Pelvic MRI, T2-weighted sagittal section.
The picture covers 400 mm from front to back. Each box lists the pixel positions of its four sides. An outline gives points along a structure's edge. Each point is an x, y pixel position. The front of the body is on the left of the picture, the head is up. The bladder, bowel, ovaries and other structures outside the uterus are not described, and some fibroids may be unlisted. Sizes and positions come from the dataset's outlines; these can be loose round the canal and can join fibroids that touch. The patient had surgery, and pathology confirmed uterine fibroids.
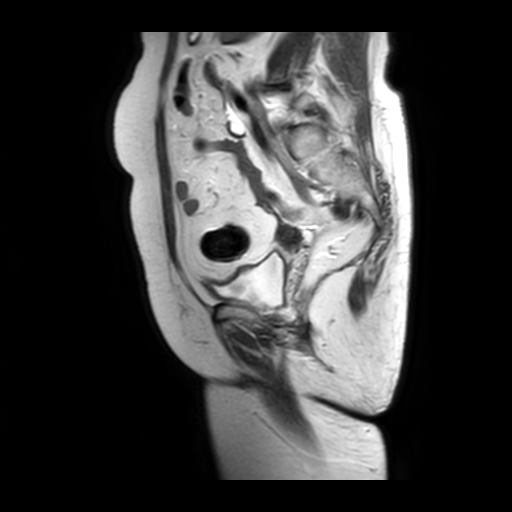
This image runs through fibroid tissue at the edge of the uterus. There is a 20 x 14 mm fibroid. It is larger on neighboring slices.
Positions:
- Fibroid: box left=277, top=226, right=301, bottom=242